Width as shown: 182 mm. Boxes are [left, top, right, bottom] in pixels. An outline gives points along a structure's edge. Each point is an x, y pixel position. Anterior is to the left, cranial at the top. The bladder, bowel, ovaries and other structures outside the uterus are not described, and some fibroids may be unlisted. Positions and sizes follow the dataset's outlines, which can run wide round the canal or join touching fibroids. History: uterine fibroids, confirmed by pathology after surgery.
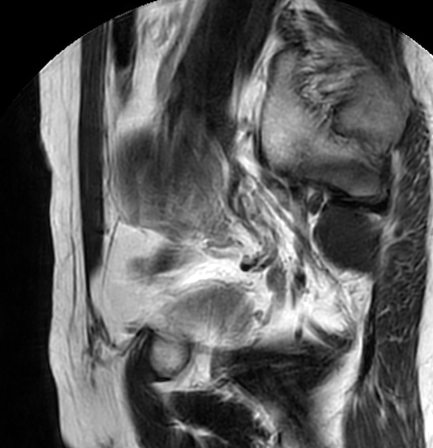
MRI of the uterus, sagittal T2 slice.
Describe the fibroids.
A fibroid at (158, 174) measures 1.3 x 1.2 cm. This slice cuts it off-center. It is hypointense to the myometrium on T2.
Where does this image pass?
Level: through the lateral part of the uterus.
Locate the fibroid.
Box [146, 161, 171, 189].